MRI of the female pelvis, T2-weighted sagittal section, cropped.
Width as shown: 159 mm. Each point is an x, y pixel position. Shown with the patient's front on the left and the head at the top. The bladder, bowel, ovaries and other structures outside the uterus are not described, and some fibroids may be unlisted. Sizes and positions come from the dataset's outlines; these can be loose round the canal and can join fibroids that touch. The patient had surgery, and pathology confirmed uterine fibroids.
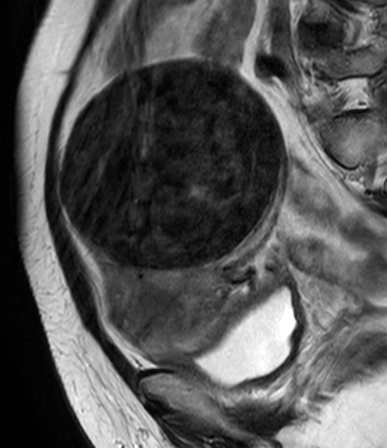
The plane lies through the lateral part of the uterus. A myoma measures 96 x 87 mm. It is hypointense to the myometrium on T2.